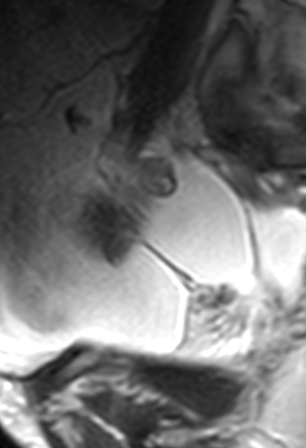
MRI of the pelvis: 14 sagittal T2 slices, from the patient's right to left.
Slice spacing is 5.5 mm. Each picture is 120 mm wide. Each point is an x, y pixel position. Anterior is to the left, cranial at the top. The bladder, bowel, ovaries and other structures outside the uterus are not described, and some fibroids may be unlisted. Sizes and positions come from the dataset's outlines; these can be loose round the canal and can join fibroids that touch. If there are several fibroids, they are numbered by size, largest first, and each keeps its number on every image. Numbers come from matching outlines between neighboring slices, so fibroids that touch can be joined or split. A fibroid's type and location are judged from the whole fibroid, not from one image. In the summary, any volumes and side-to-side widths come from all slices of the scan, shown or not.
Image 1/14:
The slice passes through a fibroid, away from the endometrium. A leiomyoma in the anterior body at (114, 225) measures 28 x 25 mm.
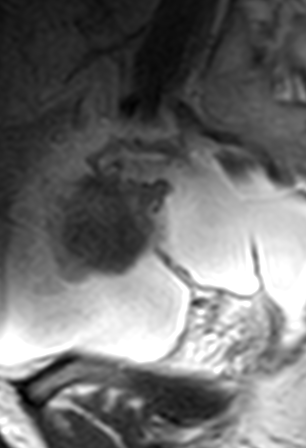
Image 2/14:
This image runs through a fibroid, away from the endometrium. A leiomyoma in the anterior body measures 48 x 41 mm.
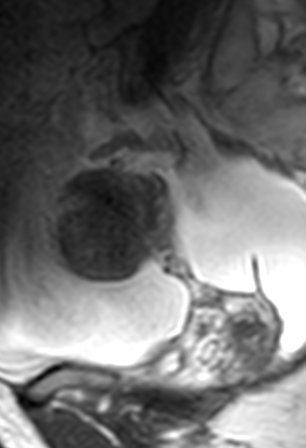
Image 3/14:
This image runs through a fibroid, away from the endometrium. A leiomyoma in the anterior body measures 53 x 44 mm.
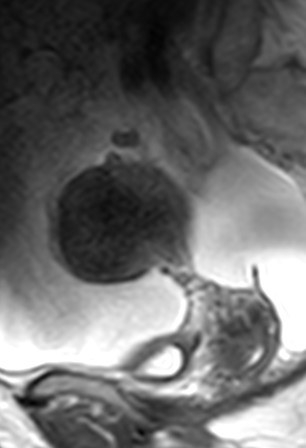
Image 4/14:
The plane lies through the right lateral part of the uterus, away from the endometrium. A leiomyoma in the anterior uterine body measures 48 x 41 mm.
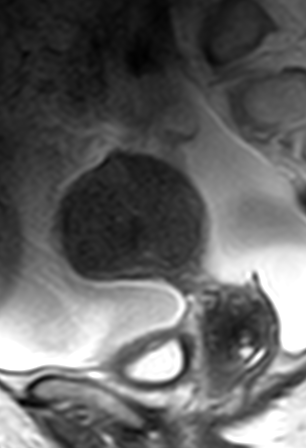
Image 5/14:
The plane lies through the right lateral part of the uterus. A 37 x 34 mm leiomyoma is seen in the anterior uterine body. An 11 mm nabothian cyst is seen.
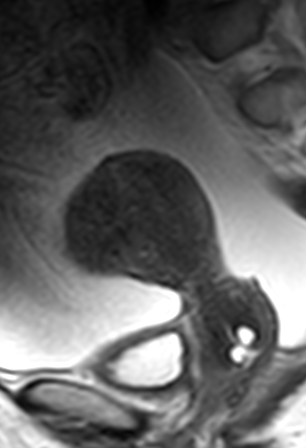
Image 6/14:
Level: through the endocervical canal, with the endometrium out of plane. There is a 37 x 35 mm leiomyoma in the anterior body. At least two nabothian cysts are seen, the largest 10 mm.
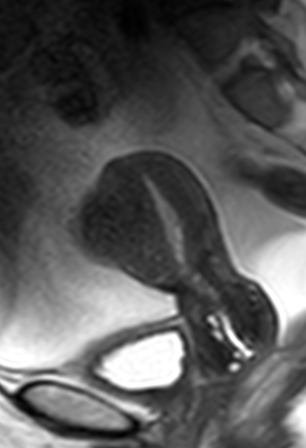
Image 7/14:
Level: along the endocervical canal and up the endometrial canal. A leiomyoma in the anterior uterine body measures 33 x 30 mm. At least two nabothian cysts are seen, the largest 11 mm.
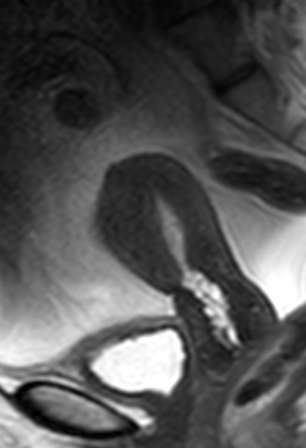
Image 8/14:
The plane lies along the endocervical canal and up the endometrial canal.
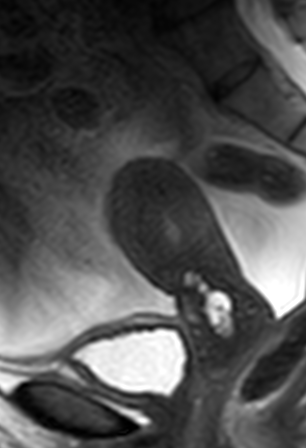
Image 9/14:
The slice passes through the endometrial canal.
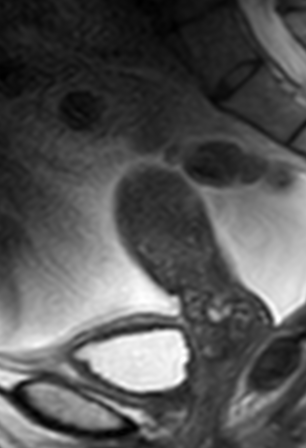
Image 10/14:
The slice passes through the myometrium, with the endometrium out of plane.
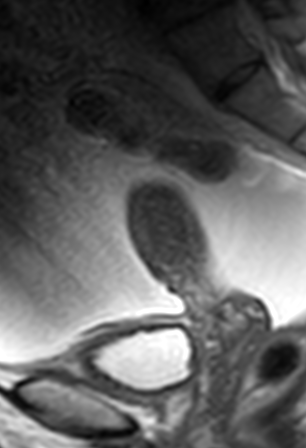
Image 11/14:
The slice passes through the left lateral part of the uterus.
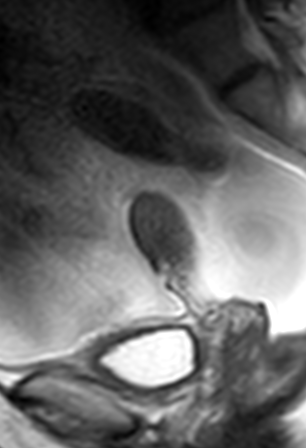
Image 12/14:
The slice passes through the left lateral part of the uterus.
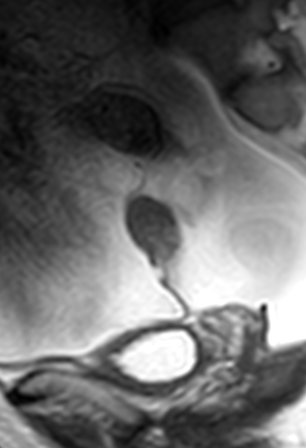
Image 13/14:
The plane lies through the left lateral part of the uterus, away from the endometrium.
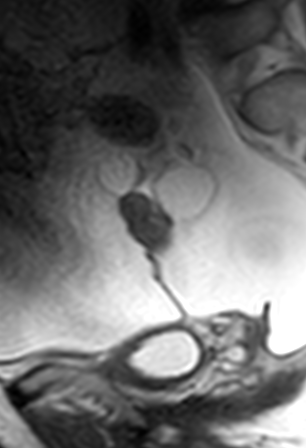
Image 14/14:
This image runs through the left lateral part of the uterus, away from the endometrium.
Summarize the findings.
- Uterine size with any fibroids: about 99 x 56 x 77 mm, 140 mL.
- One leiomyoma is recorded.
- The leiomyoma (image 3): 53 x 44 x 38 mm, in the anterior uterine body.
- Nabothian cysts measure up to 11 mm.